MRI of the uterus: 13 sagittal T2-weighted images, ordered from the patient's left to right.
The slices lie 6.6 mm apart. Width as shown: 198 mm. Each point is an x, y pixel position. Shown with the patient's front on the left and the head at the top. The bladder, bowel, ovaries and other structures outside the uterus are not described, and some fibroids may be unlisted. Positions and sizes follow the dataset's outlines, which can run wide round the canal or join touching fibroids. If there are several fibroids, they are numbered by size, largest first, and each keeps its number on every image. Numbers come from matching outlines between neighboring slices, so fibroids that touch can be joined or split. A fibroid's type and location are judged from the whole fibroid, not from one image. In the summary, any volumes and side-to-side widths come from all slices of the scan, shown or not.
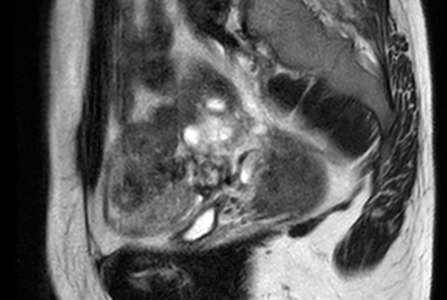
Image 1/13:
Level: through the left lateral part of the uterus, away from the endometrium. Points: myometrium (206, 146).
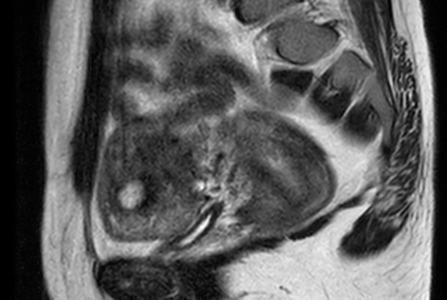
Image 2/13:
Level: through the uterine canal. Points: myometrium (199, 150), uterine canal (part 1) (278, 160), uterine canal (part 2) (131, 192).
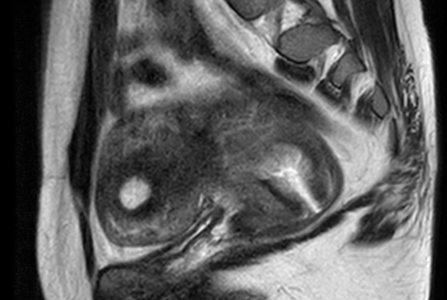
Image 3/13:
The plane lies through the uterine canal. There is a 33 x 30 mm myoma. Points: myometrium (170, 143), uterine canal (part 1) (284, 163), uterine canal (part 2) (132, 192), myoma (245, 128).
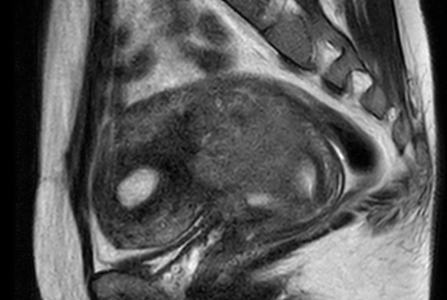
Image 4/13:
This image runs through the uterine canal. A myoma measures 55 x 50 mm. This slice cuts it off-center. Points: myometrium (154, 134), uterine canal (part 1) (305, 186), uterine canal (part 2) (136, 188), myoma (243, 141).
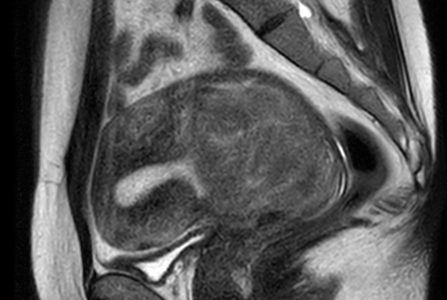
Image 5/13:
The slice passes through the uterine canal. A myoma measures 76 x 61 mm. Points: myometrium (145, 134), uterine canal (129, 191), myoma (256, 150).
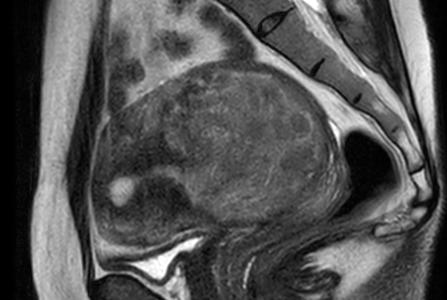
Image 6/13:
Level: through the uterine canal. A myoma measures 82 x 69 mm. Points: myometrium (158, 211), uterine canal (117, 190), myoma (251, 149).
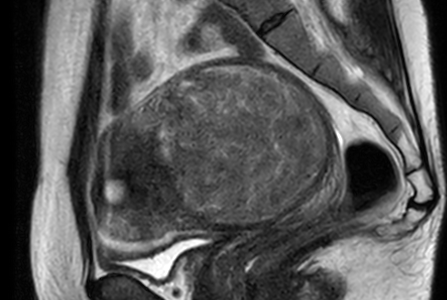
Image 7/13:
Level: through the uterine canal. A 74 x 68 mm myoma is seen. Points: myometrium (131, 148), uterine canal (113, 191), myoma (242, 144).
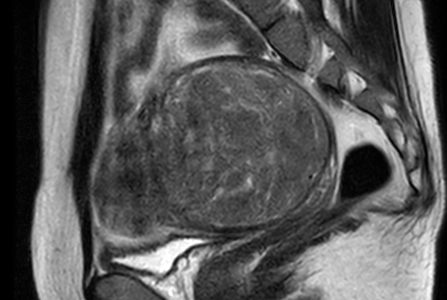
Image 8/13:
The plane lies through the right lateral part of the uterus, away from the endometrium. A myoma measures 78 x 73 mm. Points: myometrium (131, 201), myoma (234, 144).
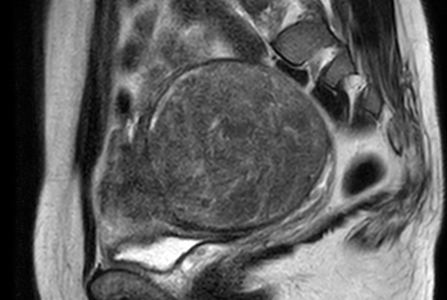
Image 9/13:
Level: through the right lateral part of the uterus, away from the endometrium. An 80 x 75 mm myoma is seen. Points: myometrium (129, 196), myoma (235, 144).
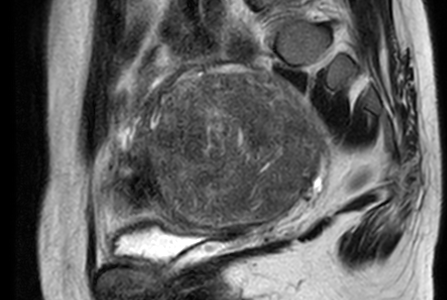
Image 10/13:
Level: through the right lateral part of the uterus, away from the endometrium. There is a 77 x 71 mm myoma. Points: myometrium (128, 191), myoma (227, 146).
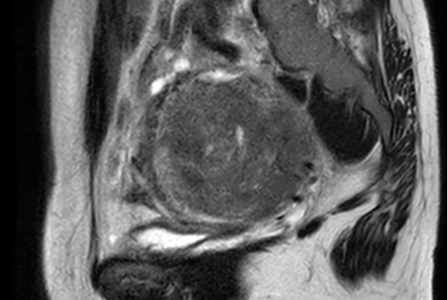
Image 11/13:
The plane lies through the right lateral part of the uterus, away from the endometrium. There is a 73 x 68 mm myoma. Points: myometrium (141, 160), myoma (226, 146).
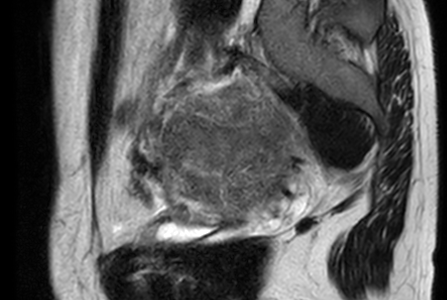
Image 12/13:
The slice passes through the right lateral part of the uterus, away from the endometrium. A 68 x 61 mm myoma is seen. Points: myometrium (293, 174), myoma (221, 146).
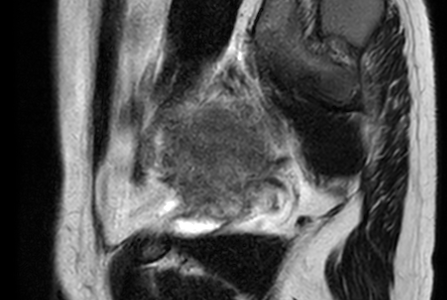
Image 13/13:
Level: through the right lateral part of the uterus. There is a 50 x 44 mm myoma. This slice cuts it off-center. Points: myometrium (234, 92), myoma (216, 157).
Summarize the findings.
A single myoma is recorded. The myoma (image 9): 80 x 75 mm. Pathology after surgery confirmed uterine fibroids.